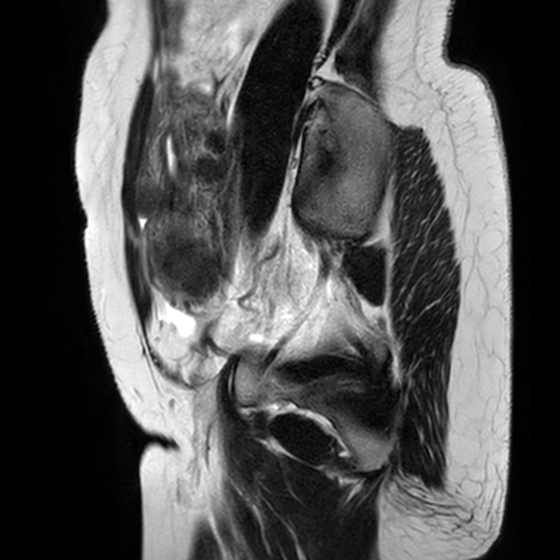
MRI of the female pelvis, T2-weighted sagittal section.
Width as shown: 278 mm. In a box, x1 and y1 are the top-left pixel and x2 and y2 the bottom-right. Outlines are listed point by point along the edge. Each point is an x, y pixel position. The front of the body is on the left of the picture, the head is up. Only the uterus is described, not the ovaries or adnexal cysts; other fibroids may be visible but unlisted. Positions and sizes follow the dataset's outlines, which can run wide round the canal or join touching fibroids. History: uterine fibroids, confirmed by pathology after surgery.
This image runs through the endometrial canal. This slice shows at least four fibroids. Fibroid 1 at (194, 263): 30 x 28 mm. Fibroid 2 at (208, 167): 15 x 13 mm, intramural, in the posterior body. Fibroid 3 at (149, 197): 15 x 12 mm, intramural/subserosal. Fibroid 4 at (214, 141): 12 x 10 mm, intramural, in the posterior body just below the fundus. All are T2 hypointense to the myometrium. Fibroid 1 is larger on neighboring slices. The endometrium is about 3 mm thick on this image.